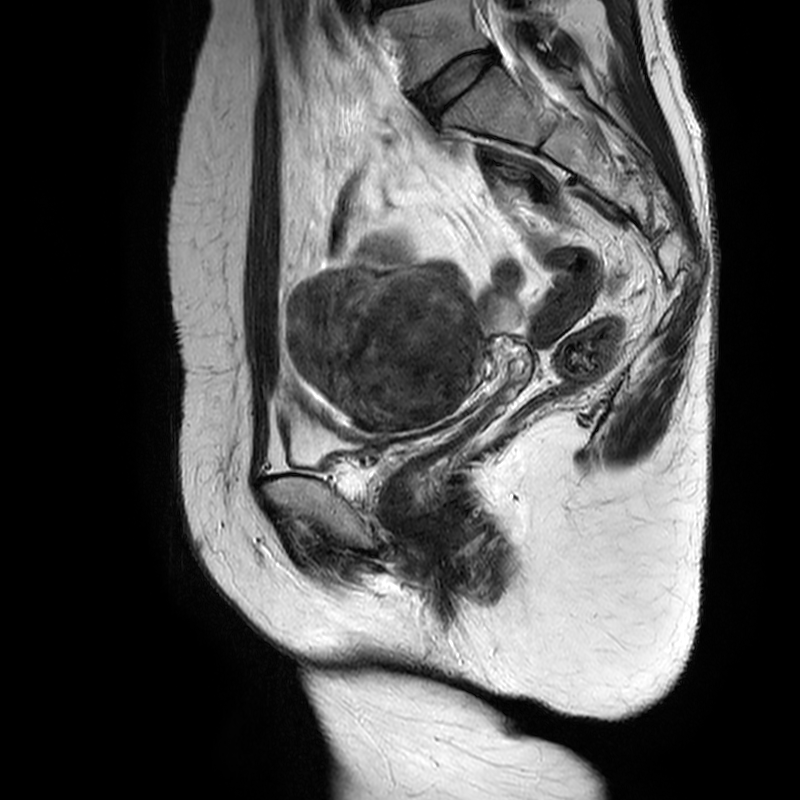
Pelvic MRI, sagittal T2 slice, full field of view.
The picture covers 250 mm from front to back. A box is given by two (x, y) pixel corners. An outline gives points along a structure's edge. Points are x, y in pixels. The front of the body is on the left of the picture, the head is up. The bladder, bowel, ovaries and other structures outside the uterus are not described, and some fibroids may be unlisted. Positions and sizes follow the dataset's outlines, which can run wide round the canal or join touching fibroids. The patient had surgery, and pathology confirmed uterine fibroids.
Level: through the lateral part of the uterus. There is a 4.9 x 4.2 cm intramural/subserosal fibroid.